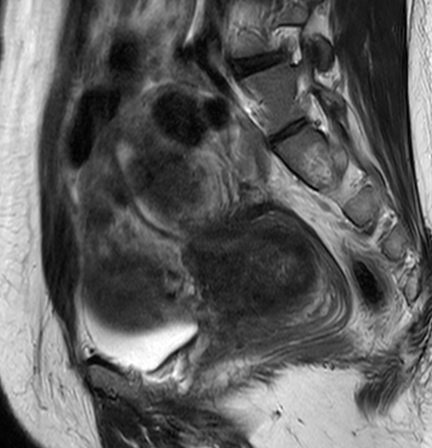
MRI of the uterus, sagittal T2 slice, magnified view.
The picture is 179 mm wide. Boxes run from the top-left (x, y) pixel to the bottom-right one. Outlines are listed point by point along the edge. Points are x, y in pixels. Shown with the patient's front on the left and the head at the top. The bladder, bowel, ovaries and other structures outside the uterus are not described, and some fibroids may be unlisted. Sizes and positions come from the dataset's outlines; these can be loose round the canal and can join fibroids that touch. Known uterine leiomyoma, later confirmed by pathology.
This image runs through the body of the uterus and its endometrium. At least seven fibroids are seen. Fibroid 1: 38 x 35 mm, intramural/subserosal, in the anterior body, T2 hypointense to the myometrium. Fibroid 2: 35 x 26 mm, submucosal, in the posterior uterine body, T2 hypointense to the myometrium. Fibroid 3: 26 x 23 mm, T2 isointense to the myometrium. Fibroid 4: 27 x 20 mm, intramural, in the posterior fundus, T2 hypointense to the myometrium. Fibroid 5: 21 x 16 mm, intramural/subserosal, high in the anterior body, near the fundus, T2 hypointense to the myometrium. Fibroid 6: 15 x 12 mm, intramural, high in the posterior body, near the fundus, T2 hypointense to the myometrium. Fibroid 7: 16 x 9 mm, submucosal, T2 hypointense to the myometrium. The distance from fibroid 1 to the endometrium is 12 mm.
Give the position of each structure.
Whole uterus: box (76, 82) to (323, 332).
Endometrial canal: outline 122,138 136,147 137,153 126,164 126,171 132,189 146,207 161,212 198,240 223,243 245,236 243,240 230,249 208,249 152,224 139,213 130,194 129,185 120,173 116,144.
Fibroid 1: box (81, 249) to (166, 332).
Fibroid 2 lies at box (127, 148) to (202, 213).
Fibroid 3 occupies box (249, 242) to (310, 293).
Fibroid 4: box (151, 90) to (206, 146).
Fibroid 5: box (76, 188) to (114, 234).
Fibroid 6: box (202, 96) to (229, 129).
Fibroid 7 lies at box (105, 172) to (132, 206).